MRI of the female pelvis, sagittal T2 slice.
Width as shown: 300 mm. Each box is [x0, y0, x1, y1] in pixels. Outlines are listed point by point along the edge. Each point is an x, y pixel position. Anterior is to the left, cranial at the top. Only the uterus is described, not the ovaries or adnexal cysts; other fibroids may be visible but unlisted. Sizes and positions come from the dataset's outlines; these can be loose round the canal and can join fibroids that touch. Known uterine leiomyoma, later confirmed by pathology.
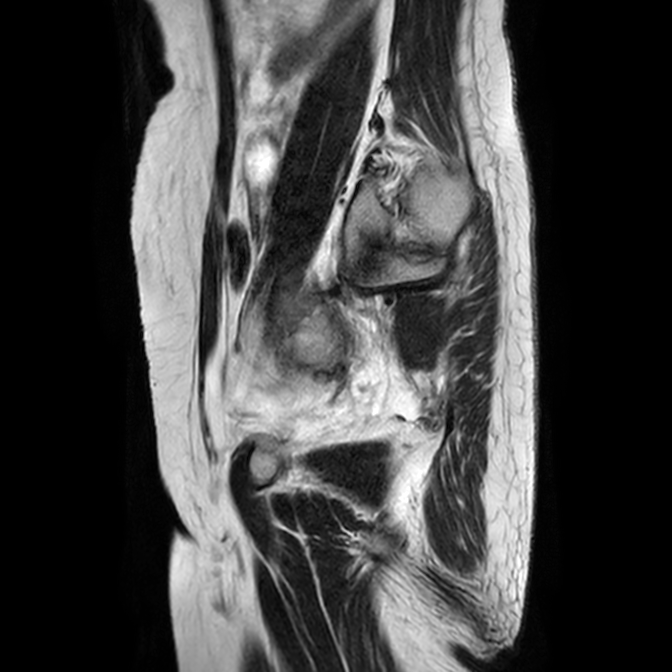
The slice passes through the lateral part of the uterus, away from the endometrium. There is a 29 x 28 mm fibroid. It is larger on neighboring slices. It is of intermediate signal on T2.
On this image:
- Whole uterus: outline 303,287 319,290 343,313 351,348 336,381 314,383 280,373 268,350 267,329 276,309
- Fibroid: outline 321,303 345,343 338,359 324,367 289,356 284,345 301,320